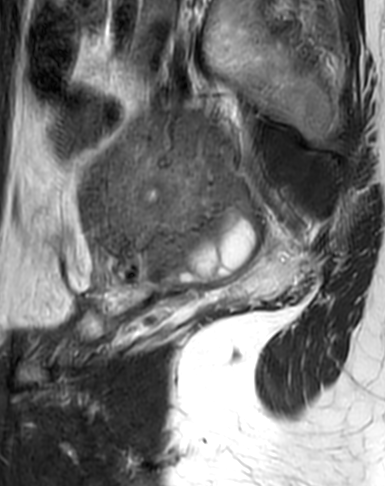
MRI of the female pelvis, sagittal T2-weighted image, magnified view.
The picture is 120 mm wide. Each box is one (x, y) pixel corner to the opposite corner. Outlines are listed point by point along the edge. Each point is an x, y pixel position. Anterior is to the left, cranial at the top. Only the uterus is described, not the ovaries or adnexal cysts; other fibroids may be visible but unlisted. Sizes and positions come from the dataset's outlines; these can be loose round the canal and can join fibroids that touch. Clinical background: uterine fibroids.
The slice passes through the myometrium, at the margin of the endometrial canal.
The uterus with any fibroids lies at outline 169,111 204,113 232,136 246,161 248,209 217,246 176,271 141,275 103,266 90,258 83,231 80,169 134,121.
The endometrial canal lies at box (146, 190) to (156, 201).